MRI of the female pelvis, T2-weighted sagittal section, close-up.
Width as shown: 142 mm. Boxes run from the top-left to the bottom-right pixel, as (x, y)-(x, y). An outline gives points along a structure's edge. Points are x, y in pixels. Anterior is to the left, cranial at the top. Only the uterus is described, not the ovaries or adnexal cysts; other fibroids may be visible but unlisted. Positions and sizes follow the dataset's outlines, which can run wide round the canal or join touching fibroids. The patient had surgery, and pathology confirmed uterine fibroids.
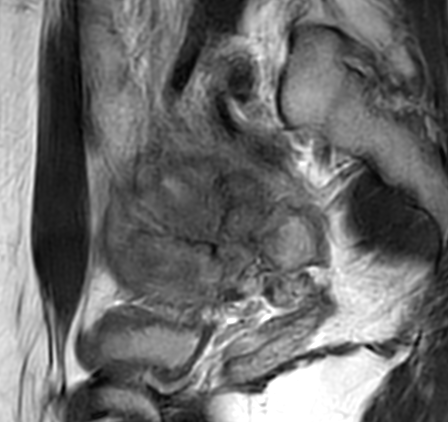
This image runs through the myometrium, at the margin of the endometrial canal.
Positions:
- Uterus: outline (170, 160) (230, 165) (276, 199) (310, 208) (325, 228) (326, 264) (267, 273) (253, 288) (212, 301) (140, 294) (109, 260) (106, 213) (127, 174)
- Endometrium: box (162, 178)-(181, 197)